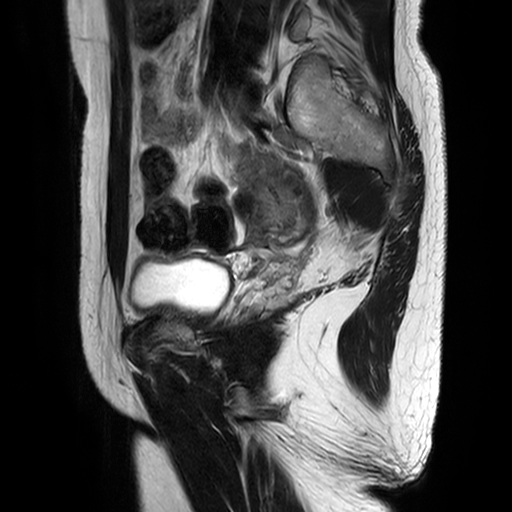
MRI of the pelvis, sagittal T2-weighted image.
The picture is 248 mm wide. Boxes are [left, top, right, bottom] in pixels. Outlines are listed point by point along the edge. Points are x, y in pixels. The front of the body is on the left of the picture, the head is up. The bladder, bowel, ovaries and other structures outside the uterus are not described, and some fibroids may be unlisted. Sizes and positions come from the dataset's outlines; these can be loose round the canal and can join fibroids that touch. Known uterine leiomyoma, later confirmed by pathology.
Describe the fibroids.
There is a 14 x 9 mm intramural myoma at (244, 202). It is T2 hypointense to the myometrium.
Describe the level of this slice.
Level: through the lateral part of the uterus, away from the endometrium.
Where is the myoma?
Box [235, 191, 253, 218].